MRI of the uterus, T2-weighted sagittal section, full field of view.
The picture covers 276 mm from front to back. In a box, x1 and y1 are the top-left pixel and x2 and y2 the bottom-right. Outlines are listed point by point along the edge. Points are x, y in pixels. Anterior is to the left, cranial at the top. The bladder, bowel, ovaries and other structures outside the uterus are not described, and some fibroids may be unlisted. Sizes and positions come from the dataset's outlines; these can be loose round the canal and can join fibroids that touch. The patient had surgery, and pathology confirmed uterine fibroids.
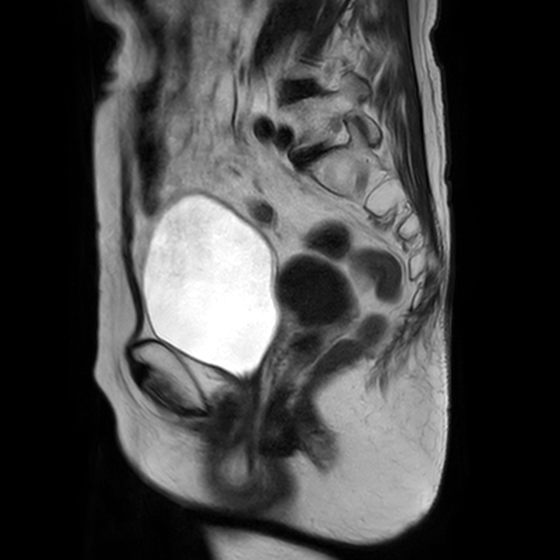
Findings: This image runs through the myometrium, with the endometrium out of plane. At least two fibroids are seen. Fibroid 1: 3.7 x 3.2 cm, intramural/subserosal. Fibroid 2: 1.9 x 1.6 cm, intramural. Both are hypointense to the myometrium on T2.
On this image:
- Whole uterus: outline 299,252 316,253 345,273 357,295 359,315 355,325 282,386 262,377 262,365 279,326 279,268
- Fibroid 1: outline 303,259 325,264 345,279 349,303 335,321 318,325 302,324 280,299 278,285 281,276 290,264
- Fibroid 2: outline 306,329 314,329 324,335 322,350 310,361 296,355 290,350 293,335
Impression: Multiple uterine fibroids, the largest 3.7 x 3.2 cm in this plane.